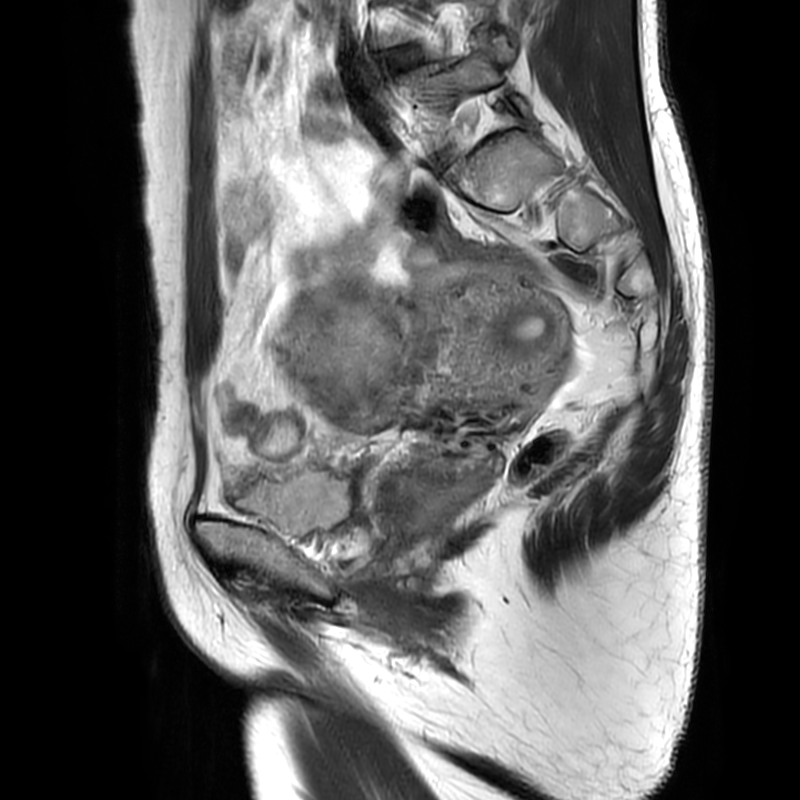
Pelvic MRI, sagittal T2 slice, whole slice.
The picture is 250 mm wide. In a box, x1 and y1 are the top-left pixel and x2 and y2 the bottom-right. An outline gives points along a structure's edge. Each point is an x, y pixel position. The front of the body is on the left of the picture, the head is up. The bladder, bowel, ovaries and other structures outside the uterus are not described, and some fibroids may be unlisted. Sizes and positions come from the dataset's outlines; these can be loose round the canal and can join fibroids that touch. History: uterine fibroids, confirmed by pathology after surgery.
This image runs through the endometrial canal. This slice shows at least two fibroids. Fibroid 1: 42 x 37 mm, in the anterior body just above the isthmus, T2 isointense to the myometrium. Fibroid 2: 8 x 6 mm, intramural. This slice cuts fibroid 1 off-center.
The whole uterus (part 1) lies at outline 450,262 512,270 563,301 570,317 566,361 552,390 536,402 439,407 416,422 365,432 302,406 273,372 261,332 297,295 342,279 402,285 422,268.
The whole uterus (part 2) occupies outline 492,460 496,466 494,481 446,518 418,529 407,529 381,511 379,499 383,488 391,475 403,467 418,472 451,472.
The endometrial canal lies at box x1=514 y1=316 x2=545 y2=337.
Fibroid 1 is seen at outline 348,301 383,302 408,325 396,383 356,417 326,407 276,342 313,310.
Fibroid 2 is seen at box x1=465 y1=315 x2=485 y2=336.